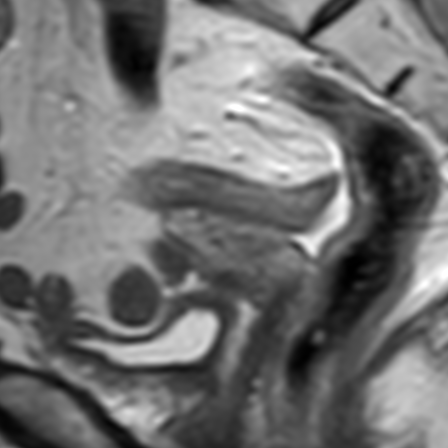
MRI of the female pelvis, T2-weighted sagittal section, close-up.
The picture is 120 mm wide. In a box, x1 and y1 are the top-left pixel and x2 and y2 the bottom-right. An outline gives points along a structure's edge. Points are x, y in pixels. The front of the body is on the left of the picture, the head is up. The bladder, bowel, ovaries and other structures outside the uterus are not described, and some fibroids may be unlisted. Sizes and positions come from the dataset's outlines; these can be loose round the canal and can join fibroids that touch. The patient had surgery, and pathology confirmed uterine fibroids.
The plane lies through the lateral part of the uterus, away from the endometrium. A leiomyoma at (226, 280) measures 8 x 5 mm. It is larger on neighboring slices.